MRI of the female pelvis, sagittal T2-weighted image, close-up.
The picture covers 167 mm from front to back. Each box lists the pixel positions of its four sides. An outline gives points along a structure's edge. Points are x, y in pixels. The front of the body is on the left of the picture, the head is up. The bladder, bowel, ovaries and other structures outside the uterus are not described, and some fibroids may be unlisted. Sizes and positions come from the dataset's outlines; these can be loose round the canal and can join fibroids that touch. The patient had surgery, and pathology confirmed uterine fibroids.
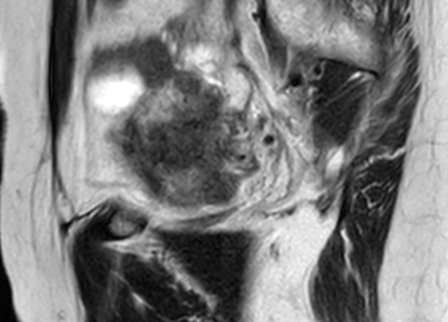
The plane lies through the lateral part of the uterus, away from the endometrium. Five myomas are recorded on this image. Myoma 1: 16 x 10 mm, intramural/subserosal. Myoma 2: 10 x 8 mm, intramural/subserosal. Myoma 3: 8 x 8 mm, intramural. Myoma 4: 10 x 6 mm, intramural/subserosal. Myoma 5: 6 x 5 mm, intramural/subserosal.
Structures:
- Uterus: outline (180, 75) (219, 88) (246, 137) (251, 166) (238, 175) (239, 186) (225, 198) (196, 204) (167, 201) (142, 179) (123, 151) (123, 127) (135, 107) (160, 84)
- Myoma 1: outline (221, 174) (239, 177) (239, 186) (231, 196) (225, 198) (205, 199) (211, 180)
- Myoma 2: box left=174, top=74, right=200, bottom=94
- Myoma 3: box left=202, top=90, right=221, bottom=109
- Myoma 4: box left=123, top=114, right=138, bottom=138
- Myoma 5: box left=123, top=142, right=136, bottom=158